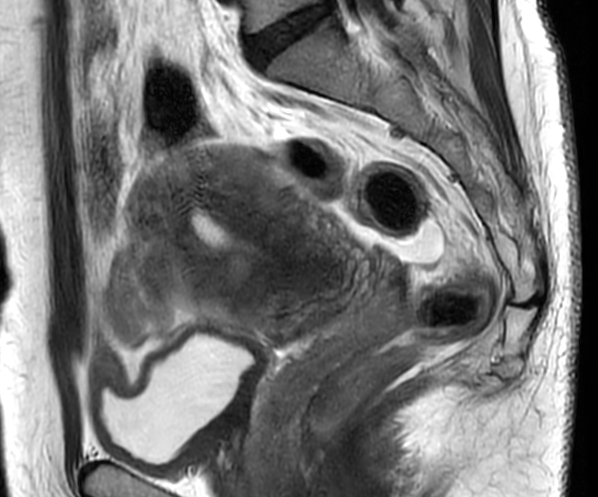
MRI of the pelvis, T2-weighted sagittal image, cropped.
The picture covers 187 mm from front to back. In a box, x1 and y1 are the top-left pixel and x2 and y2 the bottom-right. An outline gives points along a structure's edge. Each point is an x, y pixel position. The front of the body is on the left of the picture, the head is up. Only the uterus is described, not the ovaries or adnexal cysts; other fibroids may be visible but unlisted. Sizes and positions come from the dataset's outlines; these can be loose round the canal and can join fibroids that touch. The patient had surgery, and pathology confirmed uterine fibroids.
Level: through the endometrial canal.
The uterus with any fibroids is seen at outline 227,146 263,154 356,244 390,253 398,267 391,288 285,345 167,297 137,252 126,198 151,167.
Endometrial canal: outline 195,211 210,217 231,237 261,251 220,248 206,243 197,235 191,224 190,219.